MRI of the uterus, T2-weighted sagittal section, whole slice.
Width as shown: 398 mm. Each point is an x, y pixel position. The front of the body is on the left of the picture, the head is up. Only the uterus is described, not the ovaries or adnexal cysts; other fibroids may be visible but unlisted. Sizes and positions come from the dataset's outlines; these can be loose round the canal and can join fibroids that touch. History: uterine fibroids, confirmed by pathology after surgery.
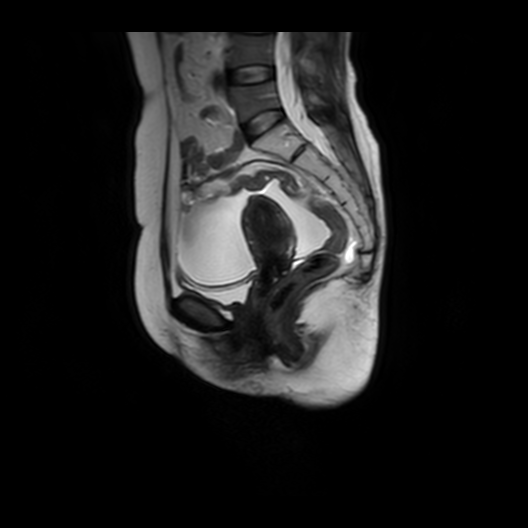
Level: through the myometrium, at the margin of the endometrial canal. There are nabothian cysts, up to 4 mm.
On this image:
- Myometrium: (272, 242)
- Endometrial canal: (262, 216)
- Nabothian cyst 1: (284, 273)
- Nabothian cyst 2: (275, 279)